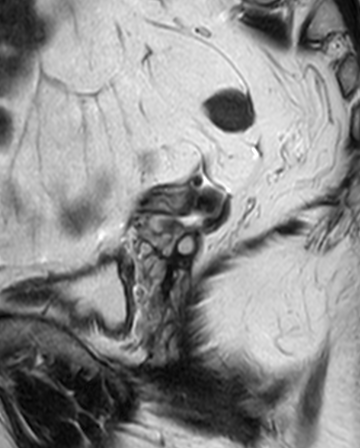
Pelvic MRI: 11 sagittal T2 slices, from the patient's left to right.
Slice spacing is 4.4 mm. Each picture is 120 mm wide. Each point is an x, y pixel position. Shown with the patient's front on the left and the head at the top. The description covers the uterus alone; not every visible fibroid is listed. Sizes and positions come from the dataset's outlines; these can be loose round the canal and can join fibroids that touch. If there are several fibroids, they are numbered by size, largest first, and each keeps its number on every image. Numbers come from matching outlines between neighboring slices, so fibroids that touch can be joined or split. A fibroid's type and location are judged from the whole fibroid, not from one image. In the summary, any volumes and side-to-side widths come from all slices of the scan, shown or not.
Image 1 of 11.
Level: through fibroid tissue at the edge of the uterus. At least one fibroid is seen. Fibroid 1 at (205, 202): 7 x 6 mm, low in the left lateral body, near the isthmus.
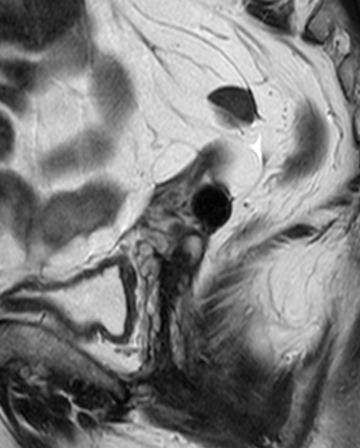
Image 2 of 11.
The slice passes through the left lateral part of the uterus. At least one fibroid is seen. Fibroid 1 at (211, 204): 16 x 14 mm, in the left lateral body just above the isthmus, T2 hypointense to the myometrium.
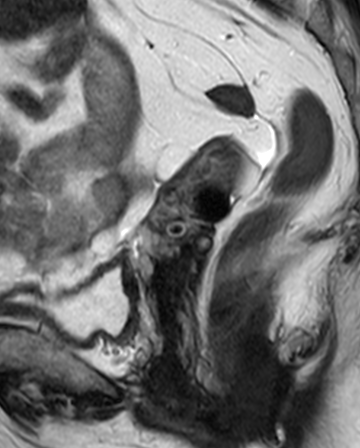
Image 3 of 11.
The slice passes through the left lateral part of the uterus, away from the endometrium. At least one fibroid is seen. Fibroid 1 at (211, 202): 13 x 12 mm, in the left lateral body just above the isthmus, T2 hypointense to the myometrium.
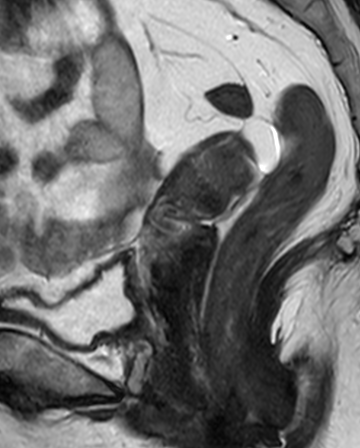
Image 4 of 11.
Level: through the left lateral part of the uterus. One fibroid is recorded on this image. Fibroid 1 at (210, 202): 9 x 7 mm, in the left lateral body just above the isthmus.
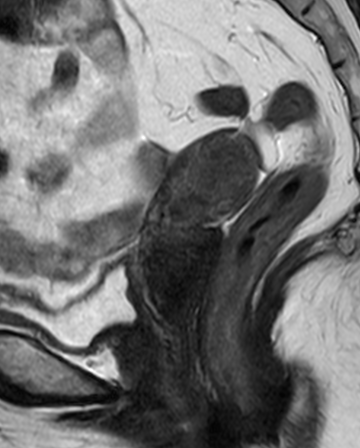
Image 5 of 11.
The slice passes through the myometrium beside the endometrial canal. At least one fibroid is seen. Fibroid 2 at (226, 207): 7 x 4 mm, intramural, low in the posterior body, near the isthmus.
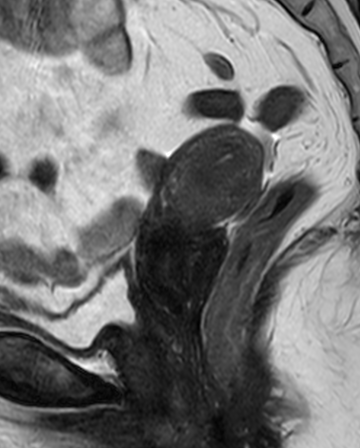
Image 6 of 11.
This image runs through the endocervical canal and the edge of the endometrial canal.
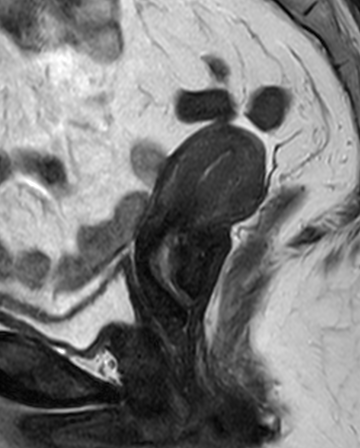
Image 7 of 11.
The slice passes through the endocervical canal and the edge of the endometrial canal.
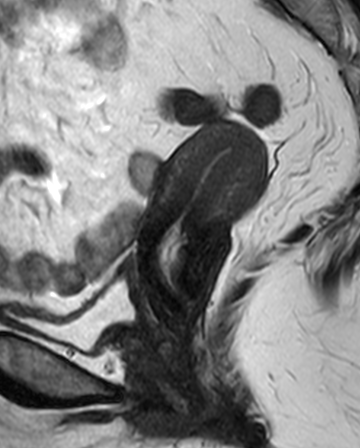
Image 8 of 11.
The slice passes along the endocervical canal and up the endometrial canal. In this plane the uterus measures 72 x 36 mm.
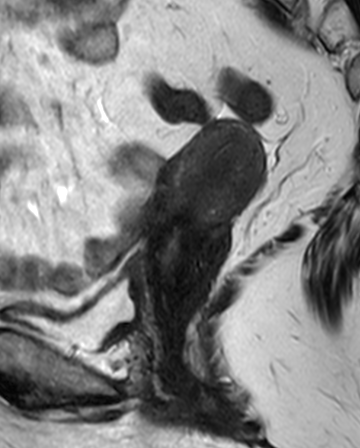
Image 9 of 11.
The plane lies through the endocervical canal and the edge of the endometrial canal.
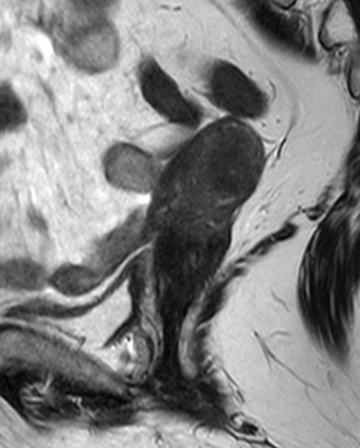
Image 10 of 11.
The slice passes through the myometrium beside the endometrial canal.
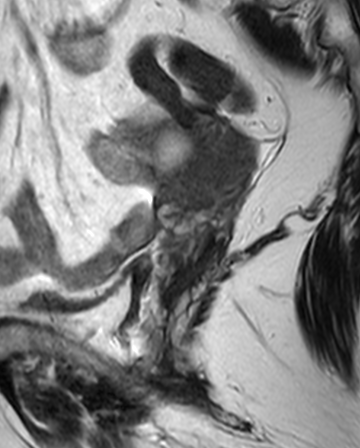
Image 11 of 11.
This image runs through the right lateral part of the uterus.
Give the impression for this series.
With any fibroids the uterus measures about 72 x 36 x 48 mm (two sagittal diameters x width) and 50 mL. At least two fibroids are recorded. Fibroid 1, the largest (image 2): 16 x 14 x 18 mm, in the left lateral body just above the isthmus, T2 hypointense to the myometrium. Fibroid 2 (image 5): 7 x 4 mm, intramural, low in the posterior body, near the isthmus.